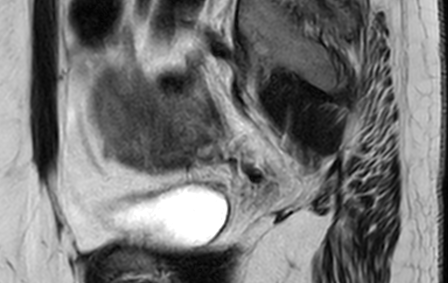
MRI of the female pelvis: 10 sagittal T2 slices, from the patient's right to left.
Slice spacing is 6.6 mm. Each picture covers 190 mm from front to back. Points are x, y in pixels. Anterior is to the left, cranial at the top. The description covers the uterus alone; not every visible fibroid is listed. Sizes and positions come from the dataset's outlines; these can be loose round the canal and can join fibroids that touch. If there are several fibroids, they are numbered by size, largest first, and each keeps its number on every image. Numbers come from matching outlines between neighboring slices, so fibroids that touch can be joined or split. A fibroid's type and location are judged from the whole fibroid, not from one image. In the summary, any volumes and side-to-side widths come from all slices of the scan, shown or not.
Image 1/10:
The plane lies through the right lateral part of the uterus, away from the endometrium. At least one myoma is seen. Myoma 3 at (171, 84): 17 x 14 mm, intramural, in the posterior body, T2 hypointense to the myometrium.
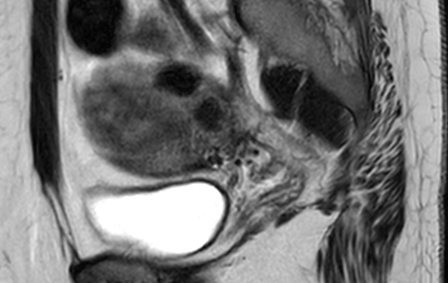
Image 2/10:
The slice passes through the right lateral part of the uterus, away from the endometrium. Two myomas are recorded on this image. Myoma 3 at (179, 79): 20 x 14 mm, intramural, in the posterior body. Myoma 5 at (209, 116): 15 x 14 mm, intramural, in the right lateral uterine body. Both are hypointense to the myometrium on T2.
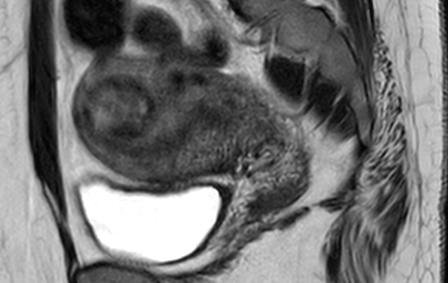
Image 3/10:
The slice passes through the endometrial canal. This slice shows at least three myomas. Myoma 2 at (118, 111): 32 x 31 mm, submucosal, at the posterior fundus. Myoma 3 at (176, 79): 11 x 9 mm, in the posterior body, T2 hypointense to the myometrium. Myoma 16 at (197, 79): 7 x 5 mm, intramural, in the posterior uterine body.
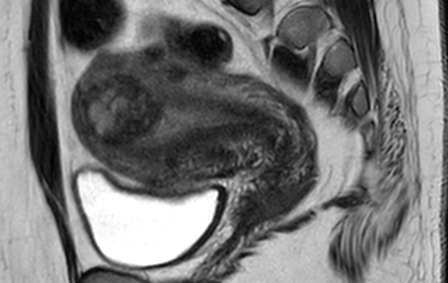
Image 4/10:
The slice passes through the body of the uterus and its endometrium. At least five myomas are seen. Myoma 2 at (123, 110): 36 x 31 mm, submucosal, at the posterior fundus, heterogeneous T2 signal. Myoma 9 at (153, 53): 10 x 9 mm, intramural/subserosal, in the posterior body just below the fundus. Myoma 11 at (174, 71): 11 x 9 mm, intramural, in the posterior body, T2 hypointense to the myometrium. Myoma 15 at (294, 112): 7 x 6 mm, intramural/subserosal, low in the posterior body, near the isthmus. Myoma 17 at (171, 160): 6 x 6 mm, intramural, in the anterior body just below the fundus. Myoma 2 borders the endometrium but lies partly within the myometrium.
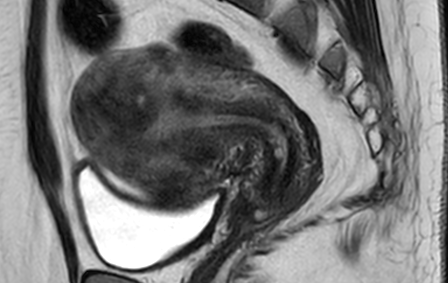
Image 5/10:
The slice passes through the body of the uterus and its endometrium. Five myomas are recorded on this image. Myoma 1 at (185, 189): 28 x 15 mm, in the anterior body just below the fundus. Myoma 2 at (130, 106): 31 x 27 mm, in the posterior fundus. Myoma 7 at (206, 155): 16 x 10 mm, intramural, in the anterior uterine body, T2 hypointense to the myometrium. Myoma 9 at (169, 61): 17 x 9 mm, intramural/subserosal, in the posterior body just below the fundus, T2 isointense to the myometrium. Myoma 10 at (186, 100): 13 x 8 mm, submucosal, in the posterior uterine body, T2 hypointense to the myometrium. There is a nabothian cyst of 7 mm.
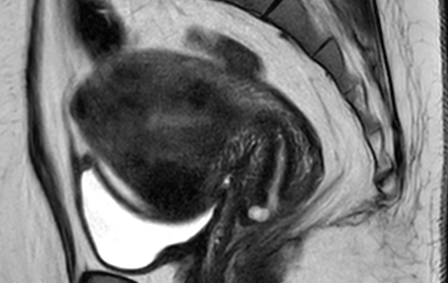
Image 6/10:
Level: along the endocervical canal and up the endometrial canal. At least five myomas are seen. Myoma 1 at (173, 193): 41 x 30 mm, intramural/subserosal, high in the anterior body, near the fundus, T2 hypointense to the myometrium. Myoma 2 at (134, 100): 10 x 7 mm, in the posterior fundus. Myoma 4 at (124, 72): 12 x 5 mm, at the posterior fundus. Myoma 6 at (83, 107): 15 x 13 mm, intramural/subserosal, at the posterior fundus. Myoma 8 at (200, 93): 11 x 9 mm, in the posterior uterine body. A 10 mm nabothian cyst is seen.
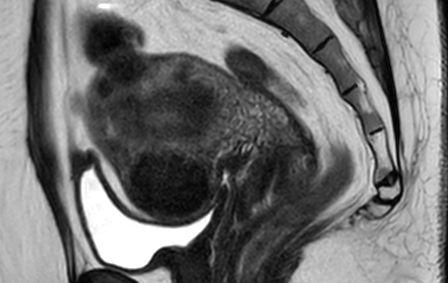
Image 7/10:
Level: through the endometrial and endocervical canals. Six myomas are recorded on this image. Myoma 1 at (172, 186): 40 x 32 mm, intramural/subserosal, high in the anterior body, near the fundus, T2 hypointense to the myometrium. Myoma 2 at (131, 103): 8 x 6 mm, in the posterior fundus. Myoma 4 at (126, 67): 18 x 14 mm, intramural/subserosal, at the posterior fundus, T2 hypointense to the myometrium. Myoma 8 at (200, 90): 13 x 12 mm, in the posterior uterine body. Myoma 12 at (105, 89): 8 x 7 mm, intramural/subserosal, in the posterior fundus. Myoma 14 at (182, 70): 10 x 9 mm, intramural, in the posterior body.
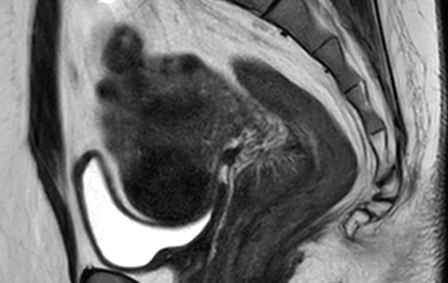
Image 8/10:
The slice passes through the left lateral part of the uterus. Three myomas are recorded on this image. Myoma 1 at (168, 183): 40 x 34 mm, intramural/subserosal, in the anterior body just below the fundus. Myoma 12 at (106, 90): 11 x 8 mm, intramural/subserosal, in the posterior fundus. Myoma 13 at (190, 62): 10 x 9 mm, intramural/subserosal, in the posterior body. All are T2 hypointense to the myometrium.
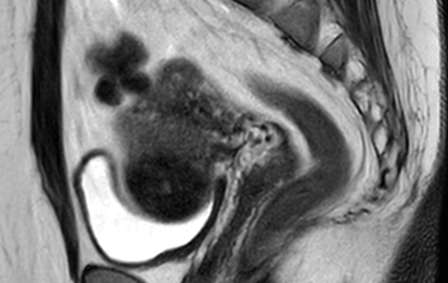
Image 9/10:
The slice passes through the left lateral part of the uterus. At least one myoma is seen. Myoma 1 at (167, 185): 39 x 31 mm, intramural/subserosal, in the anterior body just below the fundus, T2 hypointense to the myometrium.
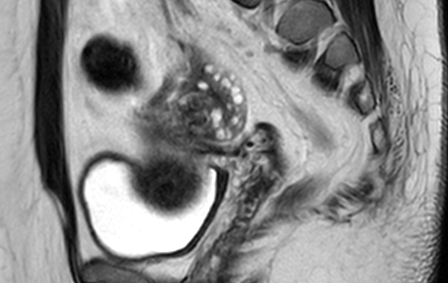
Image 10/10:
The plane lies through fibroid tissue at the edge of the uterus. At least one myoma is seen. Myoma 1 at (165, 181): 28 x 25 mm, intramural/subserosal, in the anterior body just below the fundus. This slice cuts myoma 1 off-center.
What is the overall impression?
The uterus lies anteverted. With any fibroids the uterus measures about 112 x 71 x 66 mm (two sagittal diameters x width) and 240 mL. There are at least 17 myomas. Myoma 1, the largest (image 8): 40 x 34 x 40 mm, intramural/subserosal, in the anterior body just below the fundus, T2 hypointense to the myometrium. Myoma 2 (image 4): 36 x 31 x 33 mm, submucosal, at the posterior fundus, heterogeneous T2 signal. Myoma 3 (image 2): 20 x 14 mm, intramural, in the posterior uterine body, T2 hypointense to the myometrium. The myomas together take up about 55 mL. Nabothian cysts measure up to 10 mm. The diagnosis of leiomyoma was confirmed by pathology.